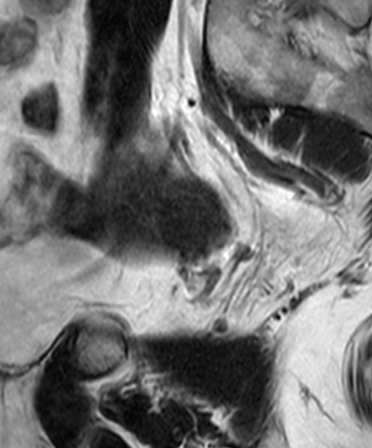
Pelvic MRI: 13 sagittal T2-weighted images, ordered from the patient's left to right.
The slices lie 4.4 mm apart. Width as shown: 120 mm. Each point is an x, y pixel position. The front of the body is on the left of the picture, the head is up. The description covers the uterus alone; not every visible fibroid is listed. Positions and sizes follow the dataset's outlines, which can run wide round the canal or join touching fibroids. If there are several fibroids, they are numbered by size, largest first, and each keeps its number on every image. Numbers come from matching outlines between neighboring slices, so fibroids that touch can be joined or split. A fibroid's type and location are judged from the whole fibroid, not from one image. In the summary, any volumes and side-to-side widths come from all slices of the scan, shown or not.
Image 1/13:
This image runs through the left lateral part of the uterus. An intramural leiomyoma in the left lateral body just above the isthmus measures 2.1 x 1.9 cm. Points: myometrium (126, 227), leiomyoma (188, 219).
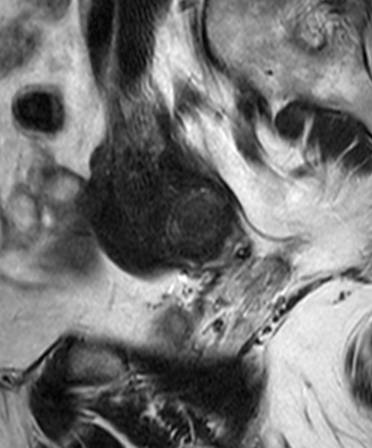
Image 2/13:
This image runs through the left lateral part of the uterus, away from the endometrium. An intramural leiomyoma in the left lateral body just above the isthmus measures 2.2 x 2.0 cm. Points: myometrium (132, 222), leiomyoma (200, 225).
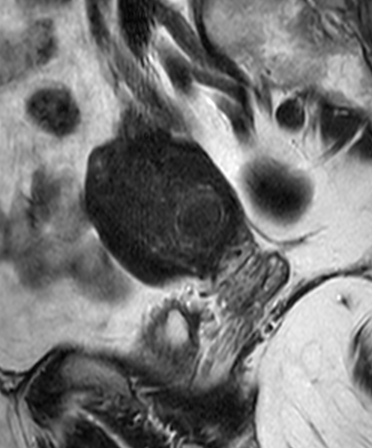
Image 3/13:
The slice passes through the left lateral part of the uterus, away from the endometrium. An intramural leiomyoma low in the left lateral body, near the isthmus measures 1.6 x 1.4 cm. It is larger on neighboring slices. Points: myometrium (137, 188), leiomyoma (201, 215).
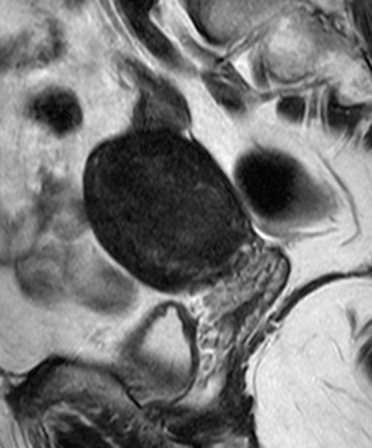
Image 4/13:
This image runs through the left lateral part of the uterus, away from the endometrium. There is a 2.5 x 1.9 cm intramural leiomyoma low in the left lateral body, near the isthmus. Points: myometrium (135, 186), leiomyoma (207, 222).
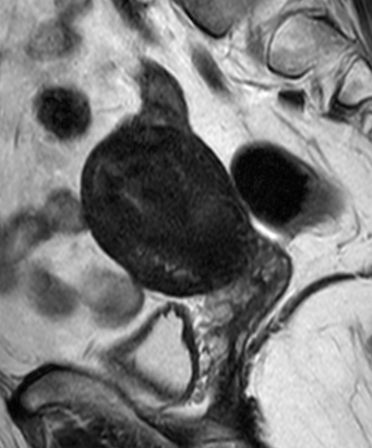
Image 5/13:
The slice passes through the left lateral part of the uterus, away from the endometrium. A 1.8 x 1.6 cm intramural leiomyoma is seen low in the left lateral body, near the isthmus. Points: myometrium (138, 186), leiomyoma (210, 224).
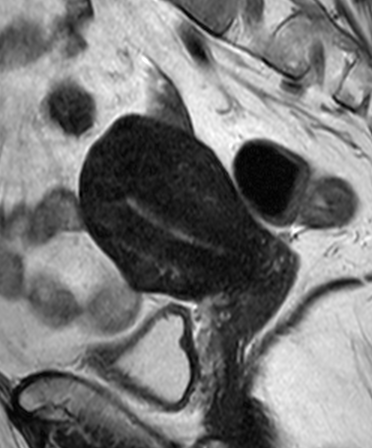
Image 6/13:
The slice passes through the endometrial canal. Points: myometrium (180, 182), endometrial canal (132, 203).
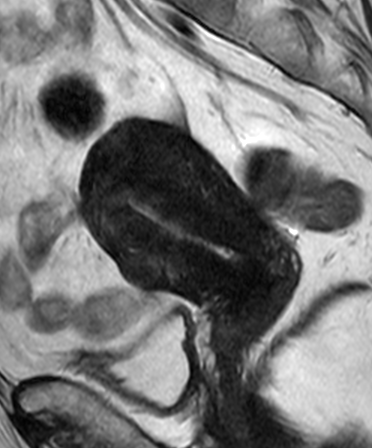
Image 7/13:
The plane lies through the endometrial canal. Points: myometrium (162, 170), endometrial canal (173, 228).
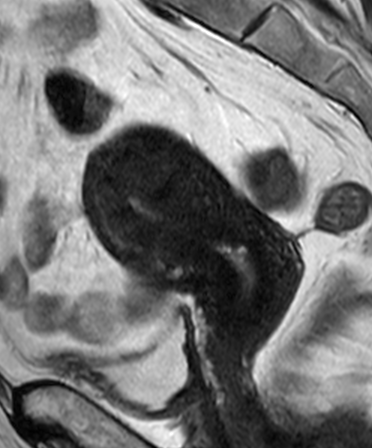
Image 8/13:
The plane lies through the endocervical canal and the edge of the endometrial canal. There is a nabothian cyst of 3 mm. Points: myometrium (162, 168), endocervical canal (246, 270), endometrial canal (135, 203), nabothian cyst (242, 249).
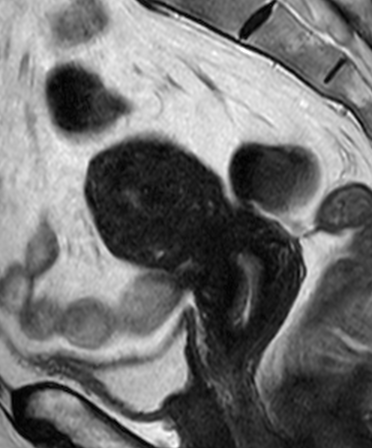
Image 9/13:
The plane lies through the endocervical canal and the edge of the endometrial canal. Points: myometrium (185, 225), endocervical canal (251, 267), endometrial canal (132, 198).
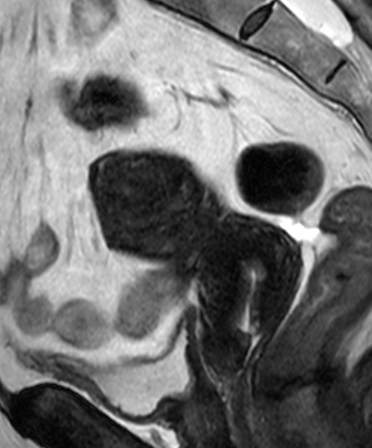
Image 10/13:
The slice passes through the endocervical canal, with the endometrium out of plane. There are nabothian cysts, up to 4 mm. Points: myometrium (149, 206), endocervical canal (242, 320), nabothian cyst (257, 323), nabothian cyst (254, 312).
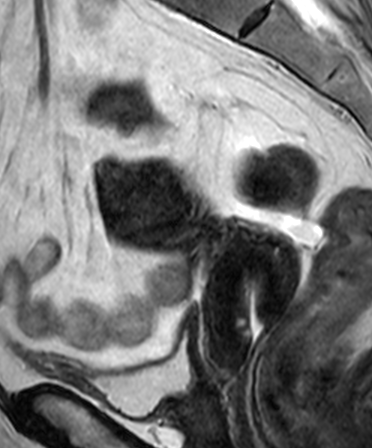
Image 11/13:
This image runs through the cervix and its canal but beside the endometrium. At least two nabothian cysts are seen, the largest 3 mm. Points: myometrium (155, 206), endocervical canal (251, 290), nabothian cyst (240, 321), nabothian cyst (246, 332).
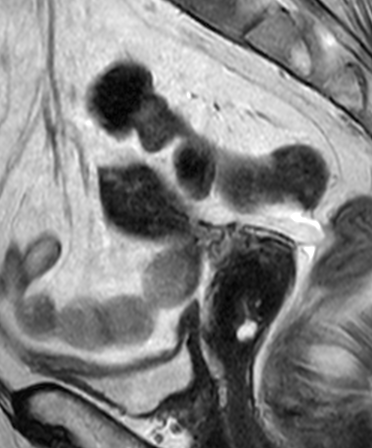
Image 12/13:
Level: through the endocervical canal, with the endometrium out of plane. At least two nabothian cysts are seen, the largest 8 mm. Points: myometrium (269, 276), endocervical canal (245, 300), nabothian cyst (246, 330), nabothian cyst (258, 302).
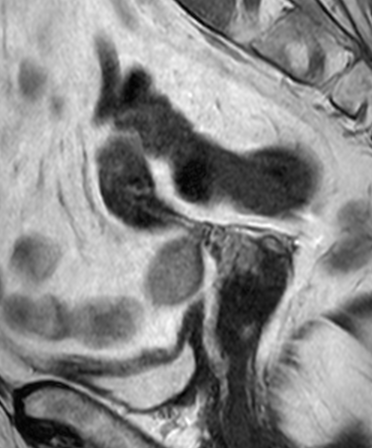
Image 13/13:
Level: through the endocervical canal, with the endometrium out of plane. Points: cervical stroma (246, 297), endocervical canal (246, 332).
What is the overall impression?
Anteverted uterus. One leiomyoma is recorded. The leiomyoma (image 4): 2.5 x 1.9 x 2.2 cm, intramural, low in the left lateral body, near the isthmus. Nabothian cysts measure up to 8 mm.